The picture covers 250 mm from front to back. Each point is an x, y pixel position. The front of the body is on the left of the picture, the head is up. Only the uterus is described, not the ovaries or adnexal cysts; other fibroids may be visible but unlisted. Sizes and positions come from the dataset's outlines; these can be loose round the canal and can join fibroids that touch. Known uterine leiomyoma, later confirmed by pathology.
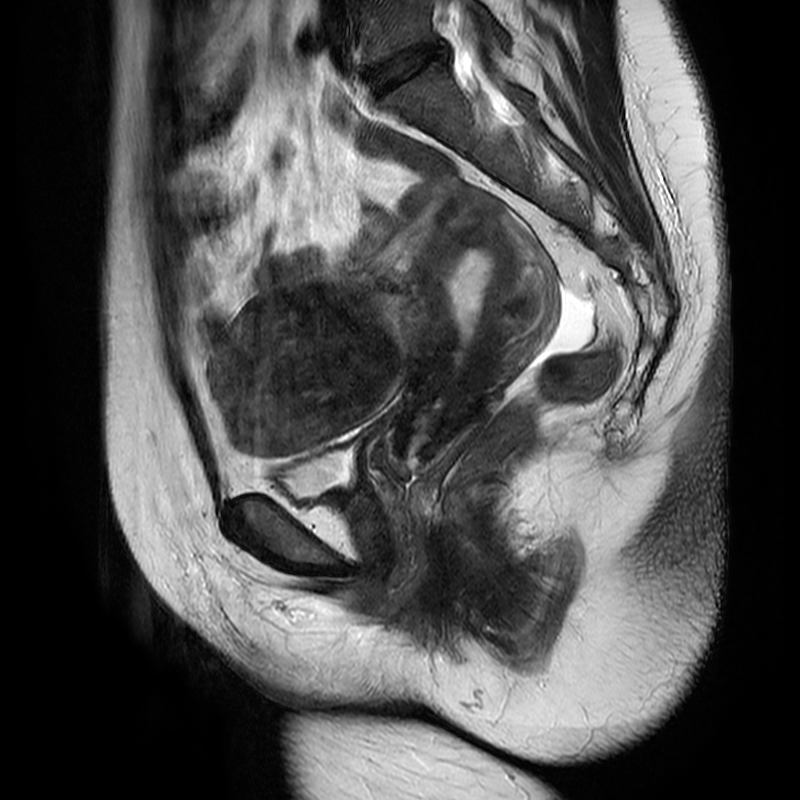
Pelvic MRI, sagittal T2-weighted image, whole slice.
This image runs through the endometrial and endocervical canals. The uterus is 11.5 x 7.6 cm on this image, fibroids included. Five fibroids are recorded on this image. Fibroid 1 at (299, 365): 6.4 x 5.4 cm, subserosal. Fibroid 2 at (419, 281): 1.7 x 1.3 cm, in the anterior body. Fibroid 3 at (475, 226): 1.4 x 1.1 cm, at the fundus, T2 isointense to the myometrium. Fibroid 4 at (526, 306): 1.2 x 1.1 cm, intramural, in the posterior body. Fibroid 5 at (444, 213): 10 x 6 mm, at the anterior fundus. More than half of fibroid 1 projects beyond the myometrium.